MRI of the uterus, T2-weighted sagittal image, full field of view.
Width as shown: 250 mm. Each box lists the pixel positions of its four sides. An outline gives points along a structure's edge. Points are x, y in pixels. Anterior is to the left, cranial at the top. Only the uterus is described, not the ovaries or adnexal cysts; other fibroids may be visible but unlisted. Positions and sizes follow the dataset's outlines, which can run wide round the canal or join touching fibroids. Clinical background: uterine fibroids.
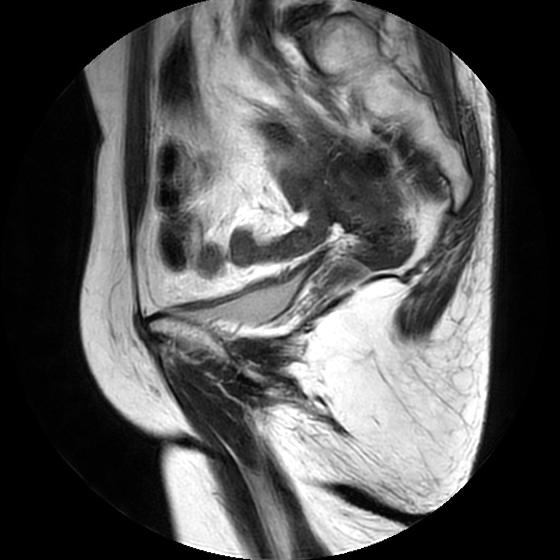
The plane lies through the myometrium, at the margin of the endometrial canal. An intramural/subserosal fibroid at (375, 166) measures 16 x 14 mm. It lies mostly within the myometrium and has a subserosal part. It is T2 hypointense to the myometrium.